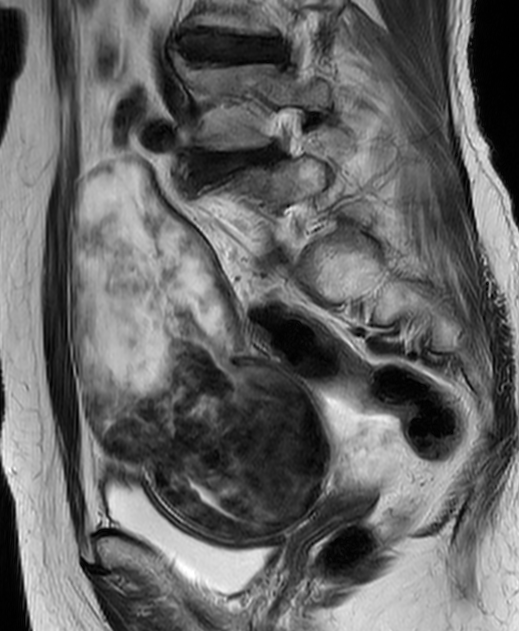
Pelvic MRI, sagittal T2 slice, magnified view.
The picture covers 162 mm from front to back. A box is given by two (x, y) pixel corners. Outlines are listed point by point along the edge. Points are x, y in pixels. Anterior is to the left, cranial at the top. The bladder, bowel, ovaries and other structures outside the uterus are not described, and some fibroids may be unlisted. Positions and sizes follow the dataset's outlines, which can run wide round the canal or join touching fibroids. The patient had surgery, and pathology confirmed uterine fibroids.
The slice passes through fibroid tissue at the edge of the uterus. A fibroid measures 13.2 x 6.9 cm. It is heterogeneous on T2, with areas of lower and higher signal.
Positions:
- Fibroid: box (75, 152)-(326, 543)